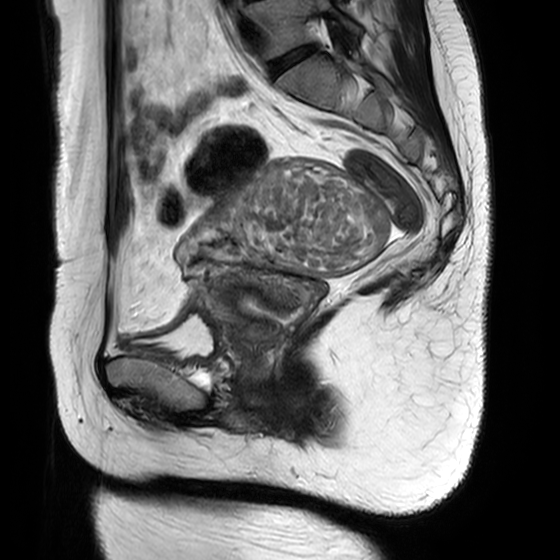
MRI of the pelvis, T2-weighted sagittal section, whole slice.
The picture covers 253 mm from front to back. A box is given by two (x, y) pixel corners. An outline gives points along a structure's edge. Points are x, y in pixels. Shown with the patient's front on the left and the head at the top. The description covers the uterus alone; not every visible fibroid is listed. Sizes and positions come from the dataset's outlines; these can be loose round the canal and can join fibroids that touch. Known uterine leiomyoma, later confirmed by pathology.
This image runs through the cervix and its canal but beside the endometrium. A leiomyoma measures 7.2 x 5.3 cm. It has heterogeneous T2 signal.
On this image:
- Whole uterus: outline (294, 157) (328, 162) (362, 183) (380, 201) (390, 230) (362, 264) (343, 273) (319, 275) (275, 342) (253, 345) (225, 330) (184, 279) (174, 248) (190, 222) (222, 196) (272, 161)
- Endocervical canal: outline (245, 294) (252, 294) (272, 310) (288, 313) (291, 320) (284, 324) (269, 317) (245, 313) (240, 309) (238, 302)
- Leiomyoma: outline (294, 157) (343, 169) (380, 201) (390, 230) (362, 264) (343, 273) (316, 275) (250, 255) (238, 242) (232, 221) (238, 199) (275, 163)